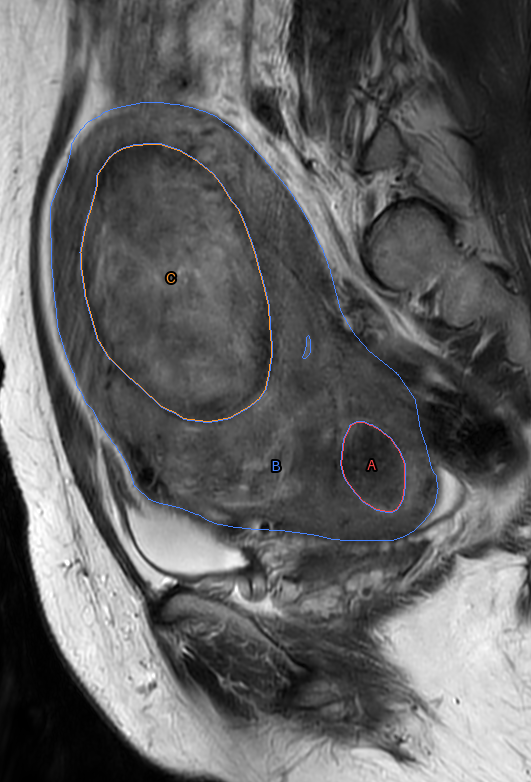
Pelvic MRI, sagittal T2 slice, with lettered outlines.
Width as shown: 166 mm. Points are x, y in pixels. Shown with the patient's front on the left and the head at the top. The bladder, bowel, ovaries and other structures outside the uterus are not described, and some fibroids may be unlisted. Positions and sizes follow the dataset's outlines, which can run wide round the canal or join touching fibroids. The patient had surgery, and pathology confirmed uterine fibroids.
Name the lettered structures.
A: fibroid 2
B: myometrium
C: fibroid 1
The slice passes through the edge of the endometrial canal. This slice shows at least two fibroids. Fibroid 1 at (171, 278): 91 x 56 mm, intramural, T2 isointense to the myometrium. Fibroid 2 at (372, 465): 30 x 19 mm, in the posterior uterine body, T2 hypointense to the myometrium.